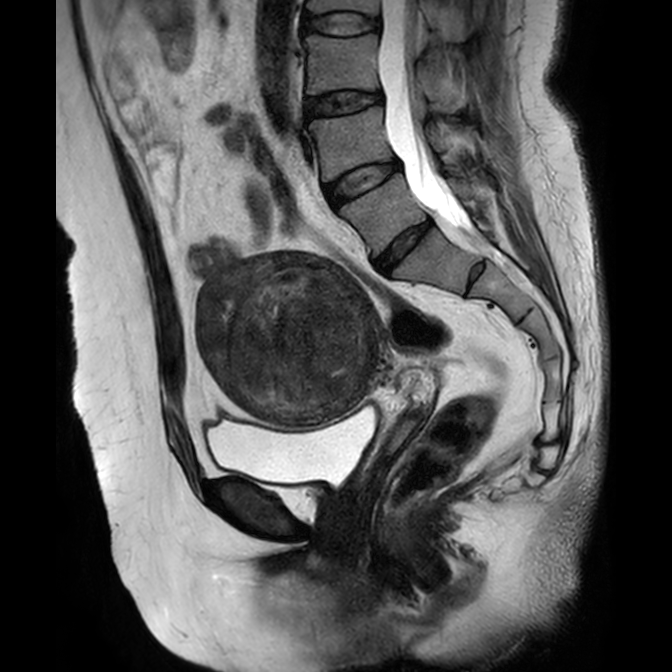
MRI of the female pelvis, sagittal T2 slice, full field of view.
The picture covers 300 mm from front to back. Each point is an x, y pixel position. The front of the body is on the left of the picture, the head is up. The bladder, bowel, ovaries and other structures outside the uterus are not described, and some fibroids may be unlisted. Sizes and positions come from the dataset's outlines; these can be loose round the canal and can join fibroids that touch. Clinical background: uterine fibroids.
Findings: Level: through the lateral part of the uterus, away from the endometrium. There is a 6.6 x 6.3 cm leiomyoma. It has heterogeneous T2 signal.
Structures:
- Myometrium: (219, 298)
- Leiomyoma: (299, 343)
Impression: Uterine leiomyoma, 6.6 x 6.3 cm in this plane.